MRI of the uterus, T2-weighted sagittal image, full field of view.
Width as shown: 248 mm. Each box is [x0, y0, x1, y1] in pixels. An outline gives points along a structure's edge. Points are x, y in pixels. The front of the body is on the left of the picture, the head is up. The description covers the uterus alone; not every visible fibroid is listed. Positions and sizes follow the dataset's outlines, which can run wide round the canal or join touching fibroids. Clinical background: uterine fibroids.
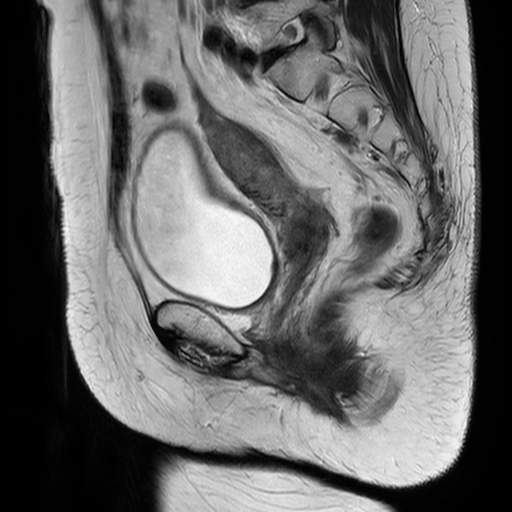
Level: through the lateral part of the uterus.
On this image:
- Uterus (part 1): box [202, 120, 297, 217]
- Uterus (part 2): box [284, 205, 321, 260]